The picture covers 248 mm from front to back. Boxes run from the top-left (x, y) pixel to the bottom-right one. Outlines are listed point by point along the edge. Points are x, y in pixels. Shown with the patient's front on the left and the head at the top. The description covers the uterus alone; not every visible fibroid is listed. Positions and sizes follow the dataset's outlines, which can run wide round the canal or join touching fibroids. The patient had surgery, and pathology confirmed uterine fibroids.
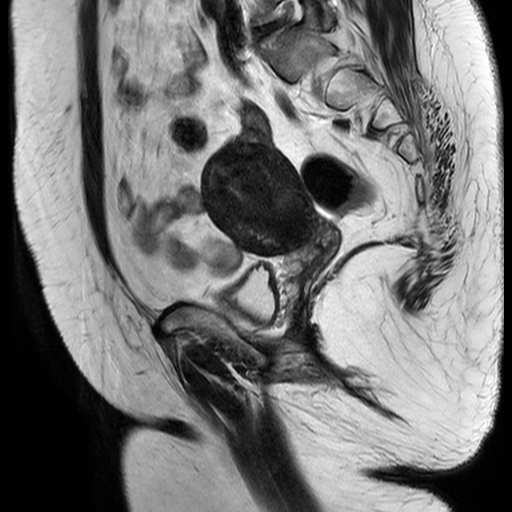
Pelvic MRI, T2-weighted sagittal section, full field of view.
This image runs through the lateral part of the uterus. An 18 x 16 mm intramural fibroid is seen. It is heterogeneous on T2, with areas of lower and higher signal.
Positions:
- Uterus: outline 236,143 278,149 300,177 316,221 311,237 297,251 253,253 211,222 203,204 202,171 210,156
- Fibroid: outline 286,192 298,193 306,201 307,206 303,209 302,214 296,221 289,224 282,224 274,217 271,206 275,197